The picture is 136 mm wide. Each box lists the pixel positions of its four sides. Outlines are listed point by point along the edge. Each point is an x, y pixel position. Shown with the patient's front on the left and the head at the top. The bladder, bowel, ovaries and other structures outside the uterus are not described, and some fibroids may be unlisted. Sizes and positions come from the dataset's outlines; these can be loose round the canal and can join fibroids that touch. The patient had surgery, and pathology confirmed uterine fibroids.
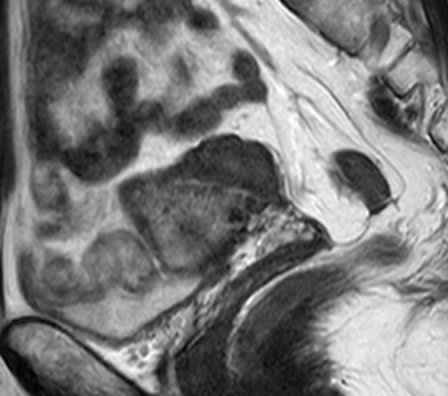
MRI of the pelvis, T2-weighted sagittal section, close-up.
The slice passes through the lateral part of the uterus, away from the endometrium. A fibroid at (235, 214) measures 5 x 5 mm. It is larger on neighboring slices.